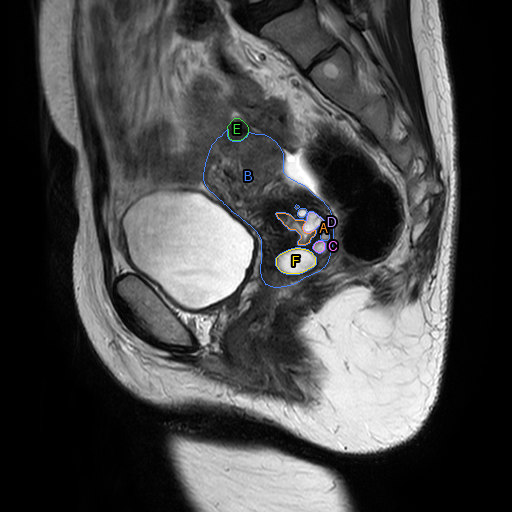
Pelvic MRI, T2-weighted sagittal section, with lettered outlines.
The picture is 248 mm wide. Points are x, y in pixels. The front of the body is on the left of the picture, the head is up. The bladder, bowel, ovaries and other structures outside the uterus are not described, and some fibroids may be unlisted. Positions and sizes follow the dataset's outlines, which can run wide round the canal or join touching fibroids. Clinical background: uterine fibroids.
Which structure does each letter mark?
A: endocervical canal
B: myometrium and cervical stroma
C: nabothian cyst
D: nabothian cyst
E: fibroid
F: nabothian cyst
The slice passes through the endocervical canal, with the endometrium out of plane. A fibroid at (237, 129) measures 1.2 x 1.1 cm. It is hypointense to the myometrium on T2. There are nabothian cysts, up to 2.0 cm.